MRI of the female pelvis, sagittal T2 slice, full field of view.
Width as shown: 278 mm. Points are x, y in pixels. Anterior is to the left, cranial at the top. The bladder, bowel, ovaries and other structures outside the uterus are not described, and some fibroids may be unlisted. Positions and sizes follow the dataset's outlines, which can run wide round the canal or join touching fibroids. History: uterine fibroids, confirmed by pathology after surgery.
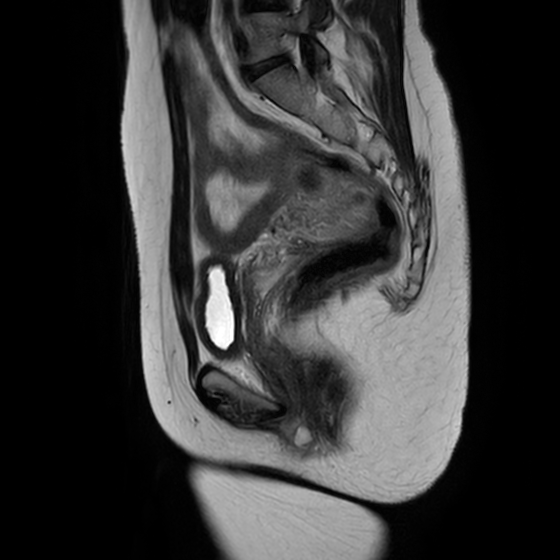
Level: through the lateral part of the uterus, away from the endometrium. There is a 21 x 16 mm intramural/subserosal fibroid. It lies mostly within the myometrium and has a subserosal part. It is T2 hypointense to the myometrium.
Myometrium: (347, 201).
Fibroid: (306, 176).